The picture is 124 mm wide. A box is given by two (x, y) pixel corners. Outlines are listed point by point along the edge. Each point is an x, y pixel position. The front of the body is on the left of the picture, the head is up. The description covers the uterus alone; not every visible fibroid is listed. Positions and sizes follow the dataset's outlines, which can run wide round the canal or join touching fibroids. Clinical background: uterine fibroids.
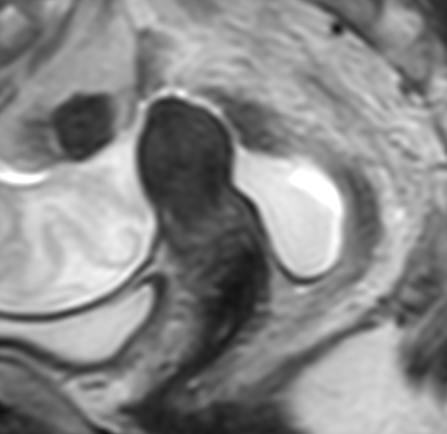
MRI of the uterus, sagittal T2-weighted image, magnified view.
The plane lies through the lateral part of the uterus, away from the endometrium.
On this image:
- Uterus: outline (164, 98) (219, 119) (232, 148) (230, 182) (256, 203) (264, 227) (261, 295) (211, 327) (182, 293) (138, 172) (138, 140) (151, 106)